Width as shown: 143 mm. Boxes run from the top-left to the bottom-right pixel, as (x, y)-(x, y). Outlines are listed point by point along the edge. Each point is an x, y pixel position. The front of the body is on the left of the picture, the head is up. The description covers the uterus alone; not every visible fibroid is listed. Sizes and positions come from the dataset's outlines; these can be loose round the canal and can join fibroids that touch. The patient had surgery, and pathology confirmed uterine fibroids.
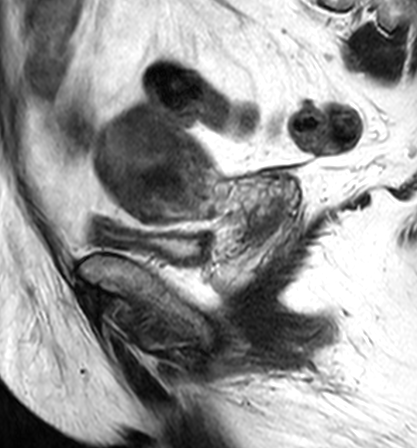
MRI of the pelvis, T2-weighted sagittal image, close-up.
The slice passes through the lateral part of the uterus, away from the endometrium. An intramural fibroid measures 1.7 x 1.1 cm. It is T2 hypointense to the myometrium.
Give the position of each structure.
Uterus with any fibroids: outline (144, 106) (182, 127) (213, 164) (216, 199) (206, 216) (183, 223) (140, 223) (113, 199) (96, 175) (93, 138) (97, 131) (109, 120).
The fibroid is seen at outline (151, 165) (165, 165) (179, 173) (185, 190) (183, 200) (168, 200) (145, 182) (142, 175).